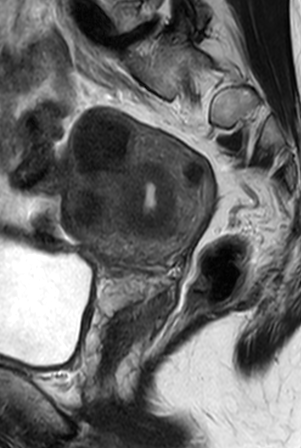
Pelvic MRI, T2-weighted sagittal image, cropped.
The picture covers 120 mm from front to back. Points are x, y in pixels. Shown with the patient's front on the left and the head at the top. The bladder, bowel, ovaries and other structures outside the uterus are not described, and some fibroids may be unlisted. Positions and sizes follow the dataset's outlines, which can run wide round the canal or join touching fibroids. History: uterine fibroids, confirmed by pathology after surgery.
The slice passes through the body of the uterus and its endometrium. At least three myomas are seen. Myoma 1 at (102, 142): 27 x 25 mm, intramural, in the anterior fundus. Myoma 2 at (88, 204): 15 x 14 mm, intramural, in the anterior body. Myoma 3 at (194, 173): 9 x 8 mm, intramural, in the posterior fundus. All are hypointense to the myometrium on T2.